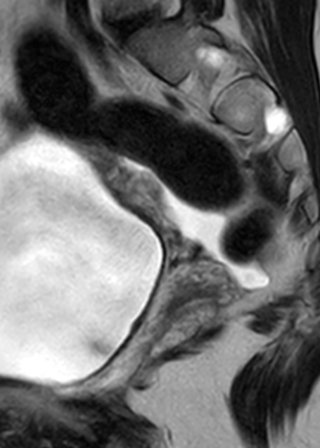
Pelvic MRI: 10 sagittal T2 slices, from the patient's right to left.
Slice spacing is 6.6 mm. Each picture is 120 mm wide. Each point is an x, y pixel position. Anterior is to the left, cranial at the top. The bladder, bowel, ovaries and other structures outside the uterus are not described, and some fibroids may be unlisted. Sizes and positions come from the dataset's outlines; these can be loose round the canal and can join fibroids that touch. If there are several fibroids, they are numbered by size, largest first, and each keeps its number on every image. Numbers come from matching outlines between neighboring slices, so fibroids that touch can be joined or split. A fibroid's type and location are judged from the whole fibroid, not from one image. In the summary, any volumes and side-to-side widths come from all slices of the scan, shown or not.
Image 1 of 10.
The slice passes through the right lateral part of the uterus.
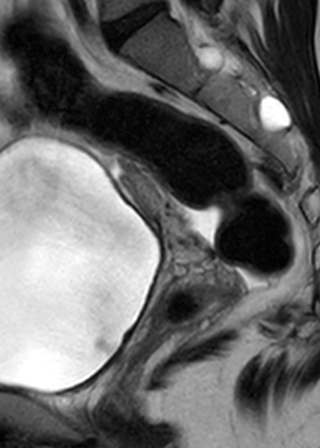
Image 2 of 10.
The plane lies through the right lateral part of the uterus.
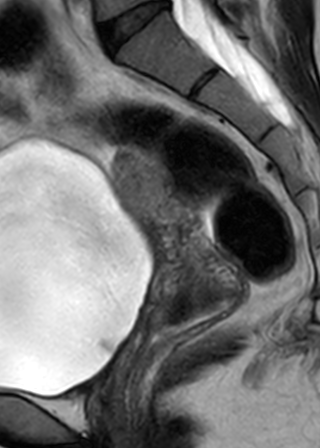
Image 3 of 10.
The plane lies through the right lateral part of the uterus.
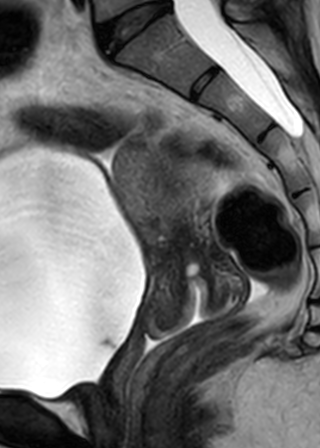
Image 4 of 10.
This image runs through the cervix and its canal but beside the endometrium. A 6 mm nabothian cyst is seen.
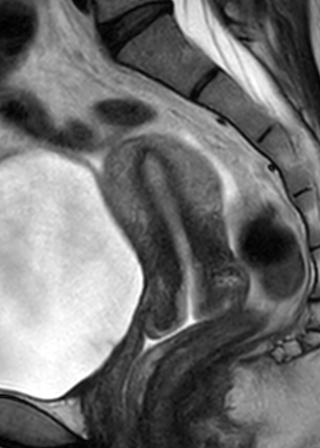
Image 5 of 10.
The slice passes through the endometrial and endocervical canals.
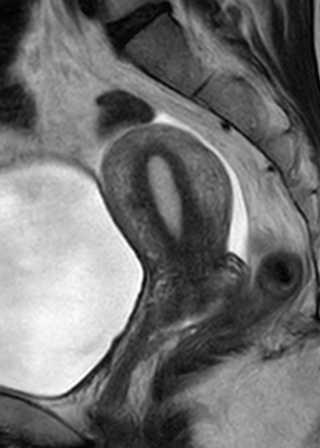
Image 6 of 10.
The plane lies through the body of the uterus and its endometrium.
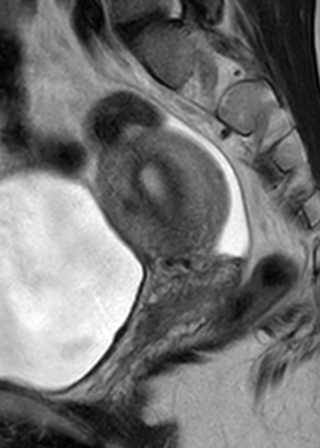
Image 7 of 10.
This image runs through the endometrial canal. At least one fibroid is seen. Fibroid 2 at (130, 206): 6 x 3 mm, intramural, in the anterior uterine body. Fibroid 2 lies 6 mm from the endometrium.
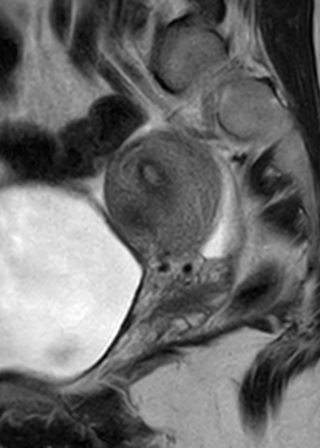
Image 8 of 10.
The slice passes through the myometrium, at the margin of the endometrial canal. At least one fibroid is seen. Fibroid 1 at (135, 216): 6 x 5 mm, in the anterior body.
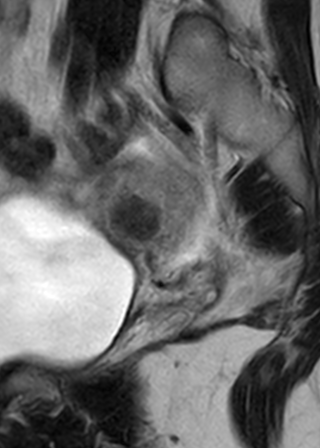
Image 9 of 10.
The plane lies through the left lateral part of the uterus, away from the endometrium. One fibroid is recorded on this image. Fibroid 1 at (135, 215): 19 x 16 mm, intramural, in the anterior body, T2 hypointense to the myometrium.
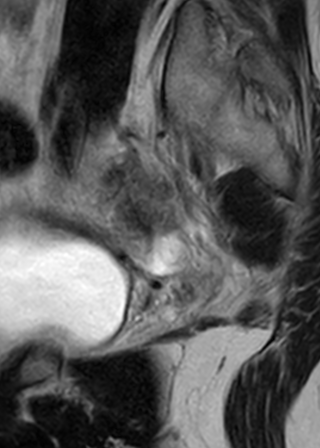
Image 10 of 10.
The slice passes through the left lateral part of the uterus.
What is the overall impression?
- Uterine size with any fibroids: about 78 x 52 x 66 mm, 100 mL.
- At least two fibroids are recorded.
- Fibroid 1, the largest (image 9): 19 x 16 mm, intramural, in the anterior uterine body, T2 hypointense to the myometrium.
- Fibroid 2 (image 7): 6 x 3 mm, intramural, in the anterior uterine body.
- One nabothian cyst of 6 mm.